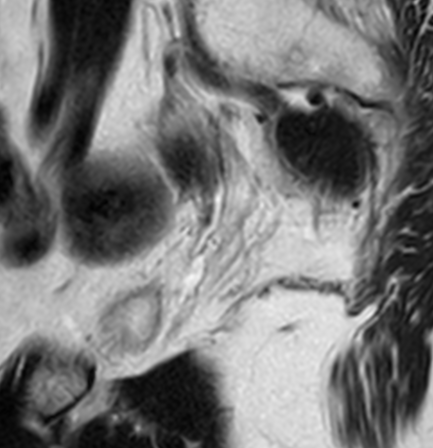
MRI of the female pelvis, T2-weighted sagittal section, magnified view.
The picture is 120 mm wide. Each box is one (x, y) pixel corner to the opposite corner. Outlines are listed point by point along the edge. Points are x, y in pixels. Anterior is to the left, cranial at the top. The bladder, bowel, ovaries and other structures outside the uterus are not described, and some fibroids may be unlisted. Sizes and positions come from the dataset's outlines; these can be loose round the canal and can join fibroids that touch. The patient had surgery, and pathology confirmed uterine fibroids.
This image runs through fibroid tissue at the edge of the uterus. A leiomyoma measures 18 x 13 mm. This slice cuts it off-center.
The leiomyoma is seen at box (156, 133) to (212, 193).